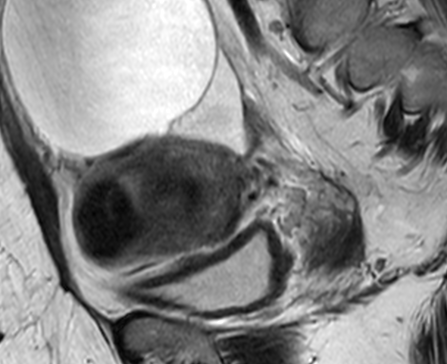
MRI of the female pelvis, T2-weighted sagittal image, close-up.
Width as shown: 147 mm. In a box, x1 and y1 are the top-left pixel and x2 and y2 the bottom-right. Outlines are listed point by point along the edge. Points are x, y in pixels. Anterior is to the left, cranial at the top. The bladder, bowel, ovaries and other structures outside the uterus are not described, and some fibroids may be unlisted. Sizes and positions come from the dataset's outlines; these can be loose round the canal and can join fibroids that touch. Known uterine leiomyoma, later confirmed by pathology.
The plane lies through the lateral part of the uterus. A 26 x 22 mm intramural leiomyoma is seen. It is T2 hypointense to the myometrium.
Uterus with any fibroids: outline 144,138 203,143 237,155 250,172 255,202 224,244 193,244 149,265 103,269 75,238 75,188 99,158.
The leiomyoma is seen at outline 105,180 115,183 124,191 134,212 146,224 143,231 108,258 94,255 80,219 90,185.